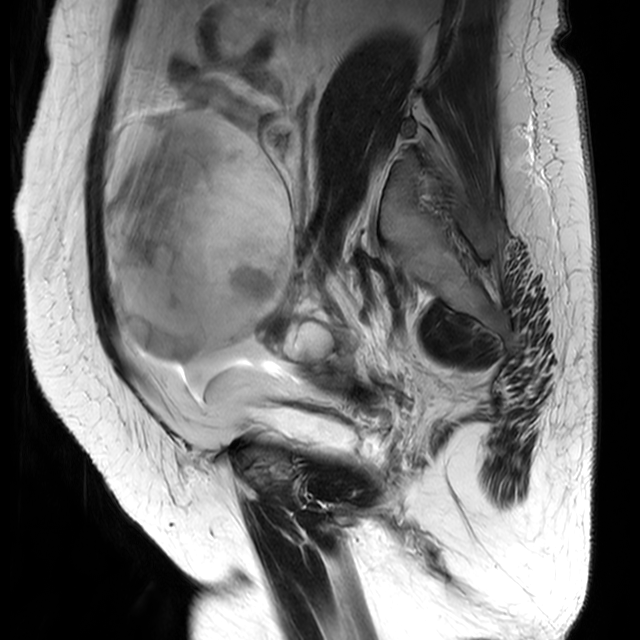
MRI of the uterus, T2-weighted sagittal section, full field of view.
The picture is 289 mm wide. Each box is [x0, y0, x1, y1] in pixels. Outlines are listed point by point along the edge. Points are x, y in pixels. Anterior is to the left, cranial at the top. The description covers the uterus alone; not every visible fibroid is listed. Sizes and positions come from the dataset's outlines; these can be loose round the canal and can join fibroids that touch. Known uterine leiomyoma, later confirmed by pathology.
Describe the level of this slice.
This image runs through the lateral part of the uterus.
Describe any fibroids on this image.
A fibroid at (358, 391) measures 1.1 x 0.5 cm. This slice cuts it off-center.
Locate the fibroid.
Box [351, 387, 374, 396].